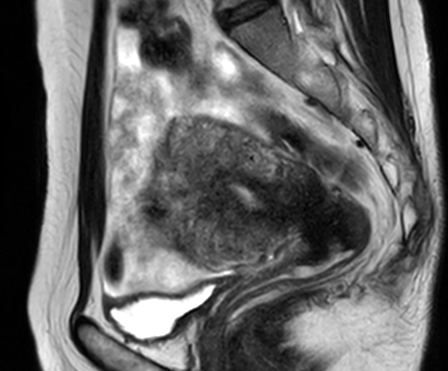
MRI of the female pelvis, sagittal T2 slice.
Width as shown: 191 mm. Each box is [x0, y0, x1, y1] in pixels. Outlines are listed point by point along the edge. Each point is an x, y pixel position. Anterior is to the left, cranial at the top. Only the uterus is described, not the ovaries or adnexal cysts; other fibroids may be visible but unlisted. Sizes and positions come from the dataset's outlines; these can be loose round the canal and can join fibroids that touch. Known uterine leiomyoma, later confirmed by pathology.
Findings: The plane lies through the endometrial canal. A 12 x 9 mm leiomyoma is seen at the anterior fundus. This slice cuts it off-center. On T2 it is hypointense relative to the myometrium.
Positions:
- Uterus with any fibroids: box [138, 115, 366, 266]
- Endometrial canal: outline 236,182 249,190 260,200 262,205 256,209 247,204 229,186
- Leiomyoma: box [143, 199, 170, 219]
Impression: Uterine leiomyoma, 12 x 9 mm in this plane.